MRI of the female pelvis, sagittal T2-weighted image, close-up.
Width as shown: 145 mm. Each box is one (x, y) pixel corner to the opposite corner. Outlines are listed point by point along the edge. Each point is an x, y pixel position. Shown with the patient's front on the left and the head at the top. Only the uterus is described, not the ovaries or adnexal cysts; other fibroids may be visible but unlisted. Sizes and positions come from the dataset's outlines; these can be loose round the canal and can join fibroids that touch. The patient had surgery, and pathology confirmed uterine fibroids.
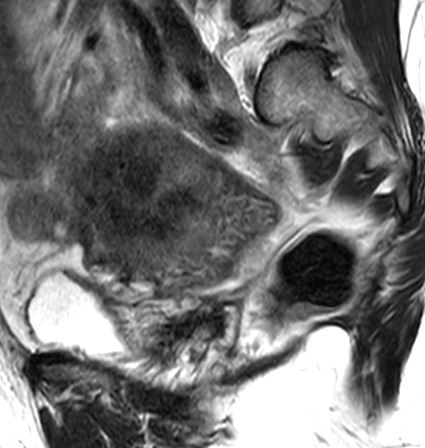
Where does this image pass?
Level: through the lateral part of the uterus, away from the endometrium.
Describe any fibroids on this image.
There is a 32 x 29 mm myoma. This slice cuts it off-center. On T2 it is hypointense relative to the myometrium.
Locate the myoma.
Box (109, 158) to (198, 239).